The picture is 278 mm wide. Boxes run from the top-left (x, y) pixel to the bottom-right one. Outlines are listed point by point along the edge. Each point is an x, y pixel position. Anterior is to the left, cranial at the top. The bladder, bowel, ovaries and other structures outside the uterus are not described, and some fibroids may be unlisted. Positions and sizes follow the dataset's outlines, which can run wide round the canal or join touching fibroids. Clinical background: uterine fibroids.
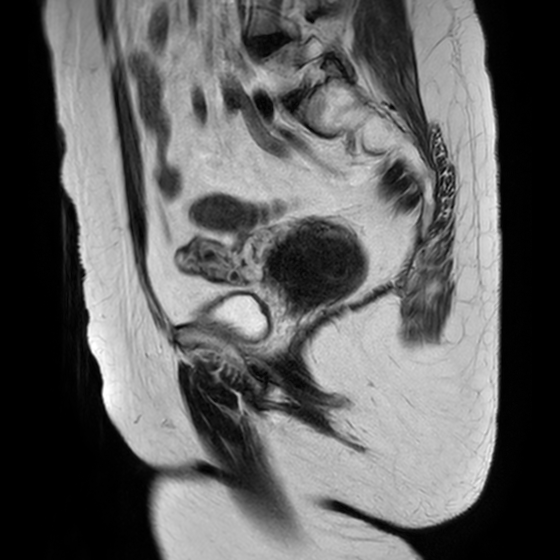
MRI of the uterus, sagittal T2-weighted image.
The plane lies through a fibroid, away from the endometrium. A 51 x 40 mm myoma is seen. It is hypointense to the myometrium on T2.
The myoma lies at box (265, 230) to (366, 307).